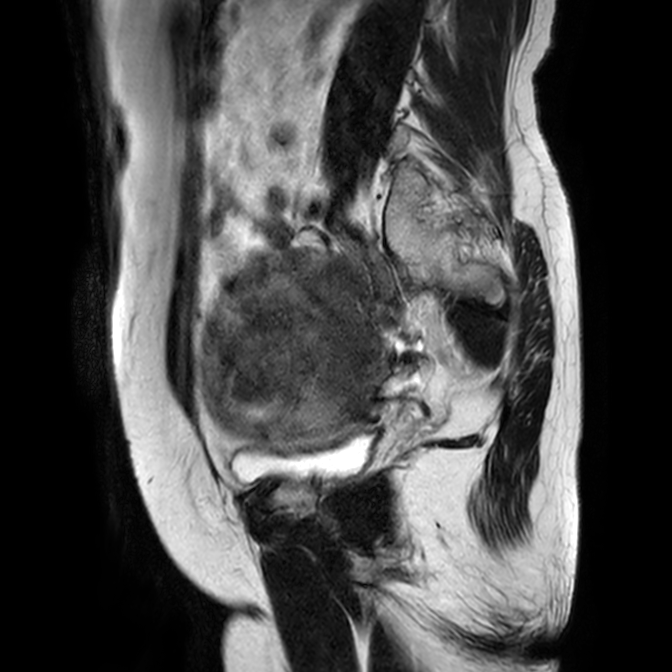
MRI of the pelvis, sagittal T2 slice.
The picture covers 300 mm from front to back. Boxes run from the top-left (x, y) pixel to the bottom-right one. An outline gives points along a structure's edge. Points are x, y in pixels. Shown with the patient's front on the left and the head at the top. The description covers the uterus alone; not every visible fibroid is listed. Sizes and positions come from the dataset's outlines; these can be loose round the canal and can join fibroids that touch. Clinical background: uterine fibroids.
Level: through the lateral part of the uterus. A 55 x 47 mm leiomyoma is seen. It is larger on neighboring slices. It is about isointense to the myometrium on T2.